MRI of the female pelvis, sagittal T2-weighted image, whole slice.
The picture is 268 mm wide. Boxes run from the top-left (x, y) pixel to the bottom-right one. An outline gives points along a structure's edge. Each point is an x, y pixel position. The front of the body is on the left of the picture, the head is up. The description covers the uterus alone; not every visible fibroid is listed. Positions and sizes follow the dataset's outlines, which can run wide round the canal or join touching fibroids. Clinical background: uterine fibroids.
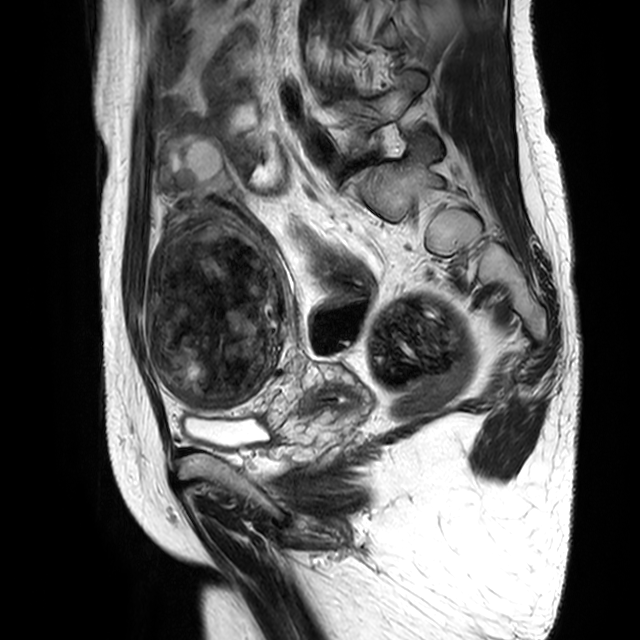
The plane lies through the lateral part of the uterus. A 7.5 x 5.7 cm intramural/subserosal fibroid is seen. It has heterogeneous T2 signal.
Uterus with any fibroids: box (146, 194) to (291, 407).
Fibroid: box (146, 223) to (278, 399).